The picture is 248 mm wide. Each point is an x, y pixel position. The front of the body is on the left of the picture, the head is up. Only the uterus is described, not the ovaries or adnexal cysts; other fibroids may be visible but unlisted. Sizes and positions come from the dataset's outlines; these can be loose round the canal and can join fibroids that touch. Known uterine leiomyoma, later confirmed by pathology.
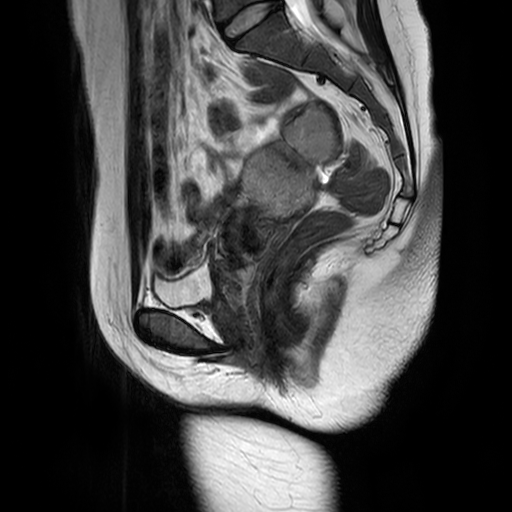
MRI of the female pelvis, sagittal T2-weighted image, full field of view.
The slice passes through the cervix and its canal but beside the endometrium. There is a 3.3 x 2.9 cm fibroid.
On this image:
- Myometrium: (279, 187)
- Endocervical canal: (245, 257)
- Fibroid: (313, 131)